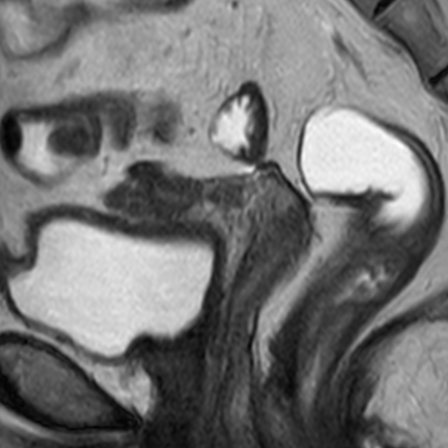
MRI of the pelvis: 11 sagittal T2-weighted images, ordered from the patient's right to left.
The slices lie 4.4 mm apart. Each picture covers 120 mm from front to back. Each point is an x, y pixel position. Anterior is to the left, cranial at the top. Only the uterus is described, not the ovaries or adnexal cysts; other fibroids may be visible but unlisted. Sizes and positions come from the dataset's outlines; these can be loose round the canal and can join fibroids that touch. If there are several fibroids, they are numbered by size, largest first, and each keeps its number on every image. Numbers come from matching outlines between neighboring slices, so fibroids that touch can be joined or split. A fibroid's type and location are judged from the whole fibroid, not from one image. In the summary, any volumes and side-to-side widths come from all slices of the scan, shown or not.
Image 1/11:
The plane lies through the right lateral part of the uterus. Points: myometrium (145, 188).
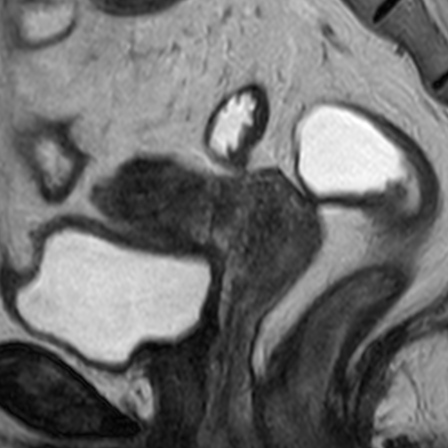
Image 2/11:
The slice passes through the right lateral part of the uterus. Points: myometrium (261, 217).
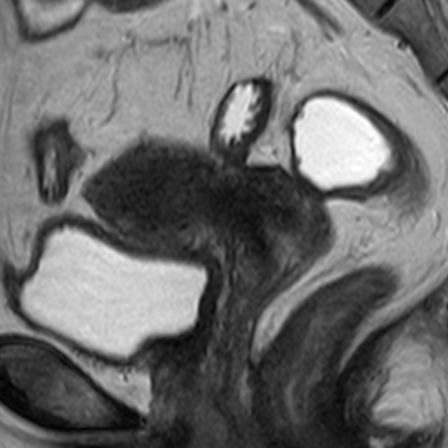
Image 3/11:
The plane lies through the endocervical canal, with the endometrium out of plane. Points: myometrium (163, 192), endocervical canal (286, 246).
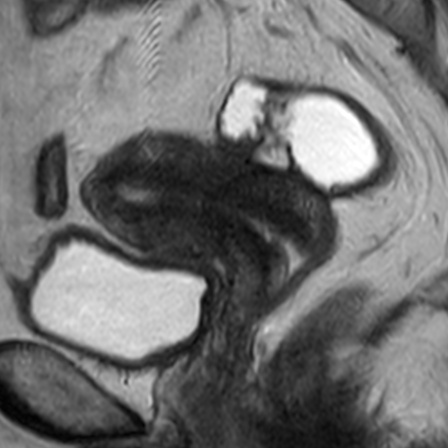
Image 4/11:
The slice passes along the endocervical canal and up the endometrial canal. The uterus is 67 x 42 mm on this image. Points: myometrium (206, 174), endocervical canal (288, 257), endometrial canal (130, 194).
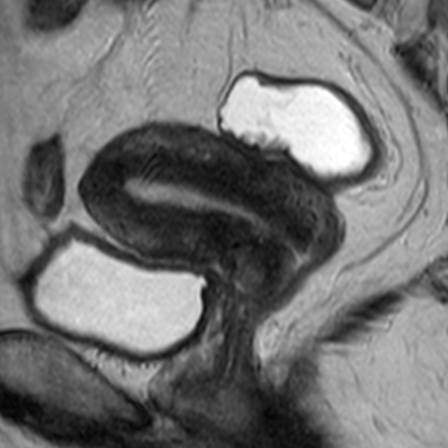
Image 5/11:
This image runs along the endocervical canal and up the endometrial canal. At least one fibroid is seen. Fibroid 1: 13 x 11 mm, at the fundus. Points: myometrium (203, 158), endometrial canal (149, 190), fibroid 1 (102, 181).
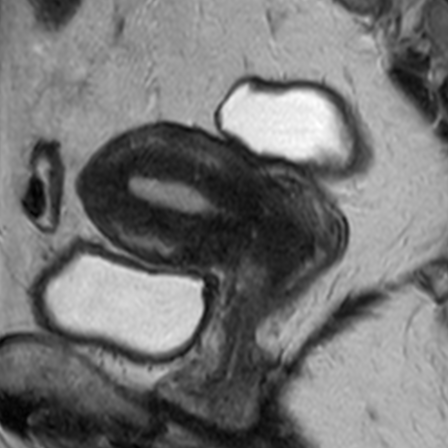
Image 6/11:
The slice passes through the endometrial canal. One fibroid is recorded on this image. Fibroid 1: 14 x 12 mm, at the fundus. Points: cervical stroma (270, 224), endometrial canal (174, 194), fibroid 1 (100, 186).
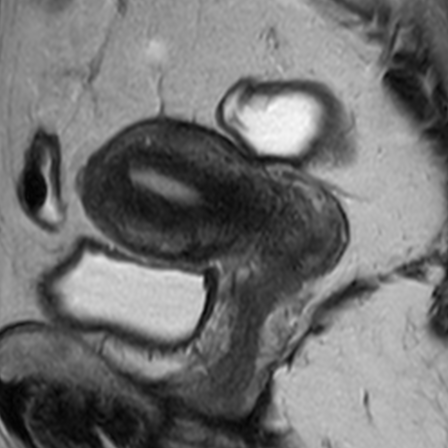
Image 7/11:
This image runs through the endometrial canal. One fibroid is recorded on this image. Fibroid 1: 14 x 12 mm, in the fundus. Points: cervical stroma (273, 215), endometrial canal (168, 186), fibroid 1 (103, 183).
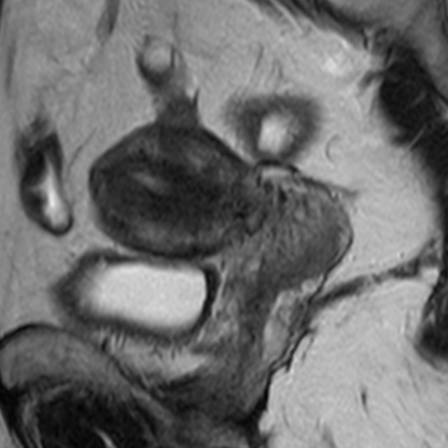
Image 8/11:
The plane lies through the edge of the endometrial canal. One fibroid is recorded on this image. Fibroid 1: 10 x 7 mm, in the fundus. Points: myometrium (215, 197), endometrial canal (156, 185), fibroid 1 (103, 190).
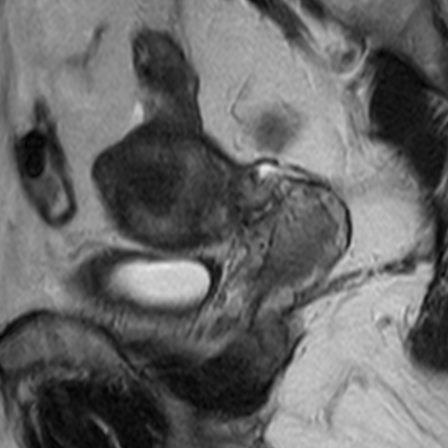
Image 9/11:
The slice passes through the left lateral part of the uterus, away from the endometrium. One fibroid is recorded on this image. Fibroid 2: 8 x 7 mm, intramural/subserosal, at the posterior fundus. Fibroid 2 bulges the serosal contour. Points: myometrium (176, 188), fibroid 2 (105, 167).
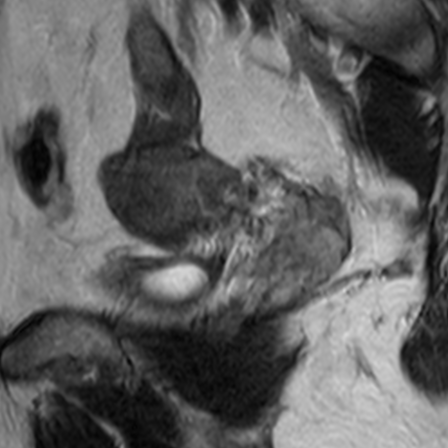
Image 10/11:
The plane lies through the left lateral part of the uterus. Points: myometrium (174, 196).
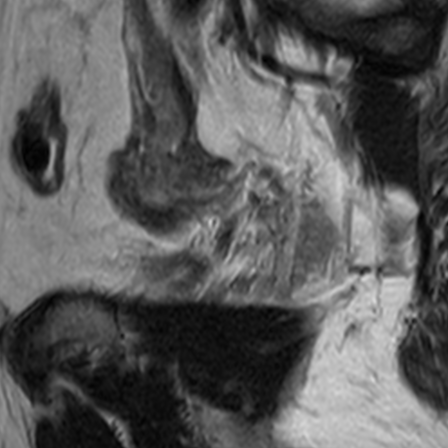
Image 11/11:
This image runs through the left lateral part of the uterus. Points: myometrium (167, 190).
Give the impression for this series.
- Anteverted uterus.
- With any fibroids the uterus measures about 66 x 42 x 48 mm (two sagittal diameters x width) and 60 mL.
- At least two fibroids are recorded.
- Fibroid 1, the largest (image 6): 14 x 12 mm, at the fundus.
- Fibroid 2 (image 9): 8 x 7 mm, intramural/subserosal, in the posterior fundus.
- Pathology after surgery confirmed uterine fibroids.